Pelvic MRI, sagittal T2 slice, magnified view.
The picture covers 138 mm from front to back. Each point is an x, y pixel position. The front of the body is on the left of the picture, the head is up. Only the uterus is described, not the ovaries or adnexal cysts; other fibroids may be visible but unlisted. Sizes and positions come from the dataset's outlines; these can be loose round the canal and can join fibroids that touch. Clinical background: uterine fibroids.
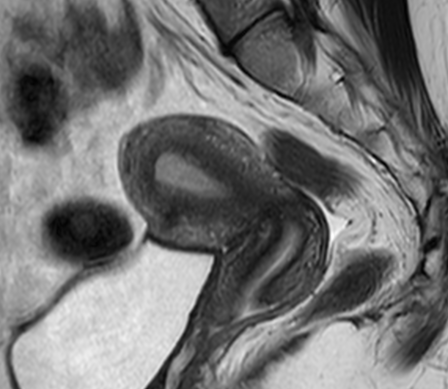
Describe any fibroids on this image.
A 7 x 6 mm intramural myoma is seen in the anterior body at (172, 216).
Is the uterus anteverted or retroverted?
The uterus lies anteverted.
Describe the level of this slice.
This image runs through the endometrial and endocervical canals.
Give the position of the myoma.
(172, 216).